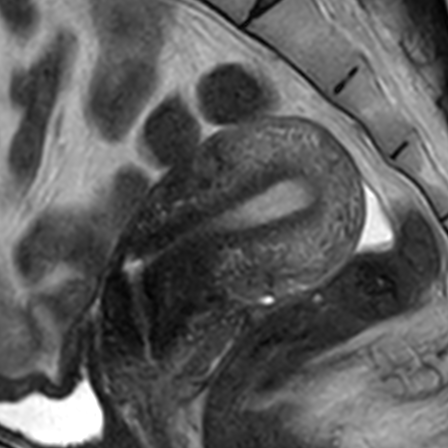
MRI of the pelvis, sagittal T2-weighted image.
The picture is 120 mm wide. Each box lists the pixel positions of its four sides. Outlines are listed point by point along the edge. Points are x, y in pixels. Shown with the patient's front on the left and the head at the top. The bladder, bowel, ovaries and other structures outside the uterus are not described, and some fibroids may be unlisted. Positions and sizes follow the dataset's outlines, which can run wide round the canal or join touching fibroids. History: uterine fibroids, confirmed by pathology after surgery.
This image runs along the endocervical canal and up the endometrial canal. The uterus lies retroverted. The uterus is 84 x 53 mm on this image, fibroids included. There is a 16 x 12 mm intramural fibroid in the anterior body. It is T2 isointense to the myometrium. Endometrial thickness is about 8 mm here.
Whole uterus: box left=108, top=118, right=366, bottom=364.
The endometrial and endocervical canal occupies outline (279, 184) (302, 185) (312, 195) (312, 202) (294, 212) (244, 225) (195, 234) (147, 265) (142, 275) (142, 295) (147, 307) (152, 347) (159, 357) (155, 360) (140, 360) (137, 300) (125, 264) (154, 254) (177, 237) (185, 237) (215, 219) (249, 205).
The fibroid lies at box left=198, top=140, right=249, bottom=187.